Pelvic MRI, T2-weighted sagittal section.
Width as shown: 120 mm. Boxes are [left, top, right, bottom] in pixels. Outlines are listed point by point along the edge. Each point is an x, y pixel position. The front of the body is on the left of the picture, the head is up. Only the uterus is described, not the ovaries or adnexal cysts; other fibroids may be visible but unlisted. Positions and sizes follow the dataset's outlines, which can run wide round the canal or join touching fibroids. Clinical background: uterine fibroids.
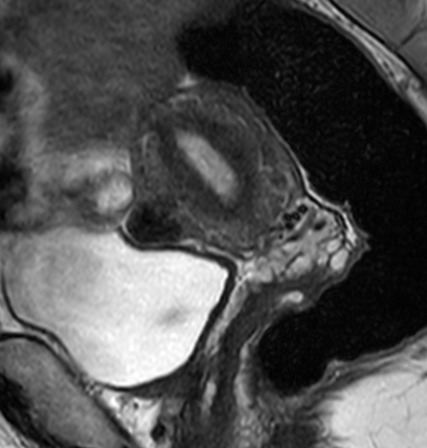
Findings: Level: through the body of the uterus and its endometrium. There is a 15 x 15 mm myoma in the anterior uterine body. It is T2 hypointense to the myometrium. Endometrial thickness is about 7 mm here.
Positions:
- Whole uterus: outline 205,90 240,97 297,173 300,214 266,247 138,238 130,228 140,204 142,117 161,100
- Endometrium: outline 174,130 204,140 231,167 238,185 238,193 231,205 224,202 200,171 188,161 178,145
- Myoma: outline 164,195 174,202 179,221 179,235 171,240 135,236 130,228 130,219 138,205
Impression: Uterine myoma, 15 x 15 mm in this plane.